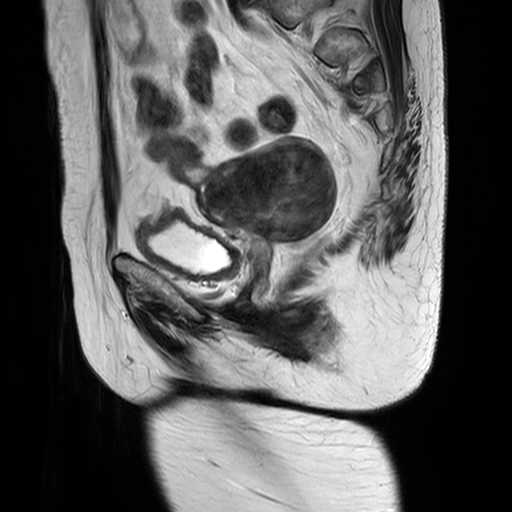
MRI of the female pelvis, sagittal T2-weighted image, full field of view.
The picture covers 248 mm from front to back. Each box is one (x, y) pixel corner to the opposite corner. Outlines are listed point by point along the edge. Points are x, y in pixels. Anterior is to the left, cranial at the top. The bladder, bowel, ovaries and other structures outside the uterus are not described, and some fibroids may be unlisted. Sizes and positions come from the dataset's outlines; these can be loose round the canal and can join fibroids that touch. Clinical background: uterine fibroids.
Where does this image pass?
Level: through a fibroid, away from the endometrium.
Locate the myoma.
Box (194, 136) to (336, 241).
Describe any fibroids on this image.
There is a 6.9 x 5.2 cm myoma.